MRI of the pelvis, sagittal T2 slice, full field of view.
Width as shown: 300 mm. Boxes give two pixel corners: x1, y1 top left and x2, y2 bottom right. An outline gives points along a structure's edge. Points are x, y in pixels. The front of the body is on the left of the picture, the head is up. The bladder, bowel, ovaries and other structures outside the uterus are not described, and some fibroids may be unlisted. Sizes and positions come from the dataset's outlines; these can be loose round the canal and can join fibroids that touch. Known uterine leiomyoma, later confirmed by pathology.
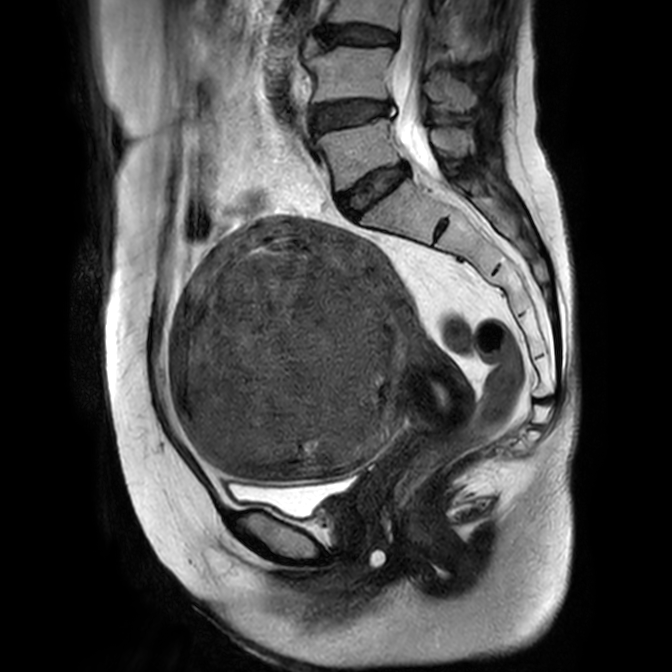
This image runs through the endocervical canal, with the endometrium out of plane. A 101 x 97 mm fibroid is seen. It is about isointense to the myometrium on T2.